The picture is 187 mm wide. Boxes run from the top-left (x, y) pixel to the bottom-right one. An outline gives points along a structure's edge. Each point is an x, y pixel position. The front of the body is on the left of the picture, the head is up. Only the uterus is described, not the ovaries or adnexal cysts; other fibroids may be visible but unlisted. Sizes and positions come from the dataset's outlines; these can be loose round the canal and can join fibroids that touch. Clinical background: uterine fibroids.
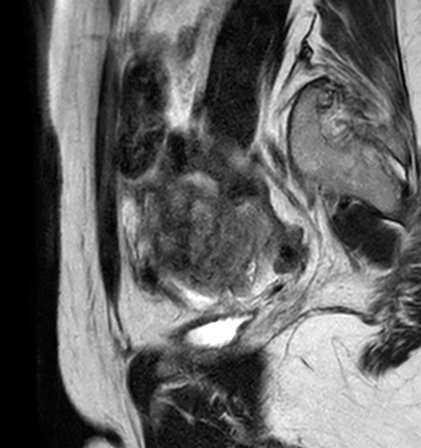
Pelvic MRI, T2-weighted sagittal image, magnified view.
The plane lies through fibroid tissue at the edge of the uterus. There is a 6.1 x 4.2 cm fibroid. This slice cuts it off-center. It is heterogeneous on T2, with areas of lower and higher signal.